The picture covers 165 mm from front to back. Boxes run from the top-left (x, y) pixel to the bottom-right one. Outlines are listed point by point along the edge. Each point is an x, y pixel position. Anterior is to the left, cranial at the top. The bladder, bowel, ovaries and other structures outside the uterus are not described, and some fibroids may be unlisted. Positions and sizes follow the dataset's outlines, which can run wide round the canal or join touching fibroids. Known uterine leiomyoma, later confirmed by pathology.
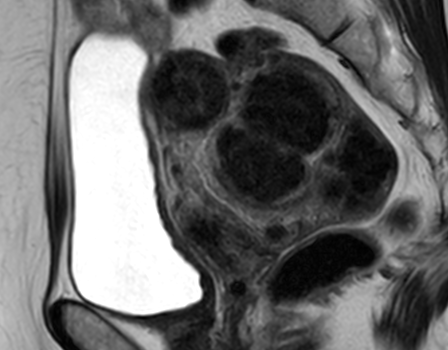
MRI of the uterus, sagittal T2-weighted image, close-up.
The slice passes through the myometrium beside the endometrial canal. Five fibroids are recorded on this image. Fibroid 1 at (286, 105): 3.6 x 3.0 cm, intramural, T2 hypointense to the myometrium. Fibroid 2 at (191, 91): 3.2 x 2.9 cm, intramural/subserosal, T2 hypointense to the myometrium. Fibroid 3 at (257, 169): 3.7 x 2.4 cm, T2 hypointense to the myometrium. Fibroid 4 at (364, 161): 3.3 x 2.6 cm, T2 hypointense to the myometrium. Fibroid 5 at (274, 234): 9 x 7 mm, intramural.